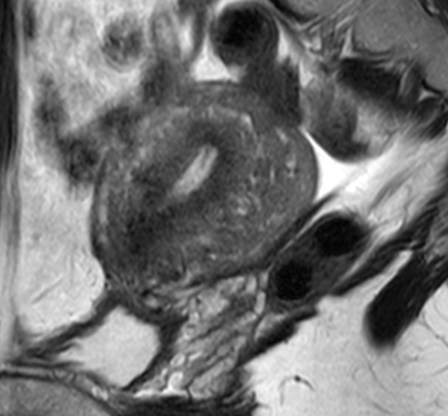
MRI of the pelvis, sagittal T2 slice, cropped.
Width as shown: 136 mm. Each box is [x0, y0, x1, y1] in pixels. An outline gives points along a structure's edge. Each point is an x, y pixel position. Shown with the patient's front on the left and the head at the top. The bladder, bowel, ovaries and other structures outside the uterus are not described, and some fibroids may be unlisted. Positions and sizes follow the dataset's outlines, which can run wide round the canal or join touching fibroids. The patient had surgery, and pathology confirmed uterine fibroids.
The plane lies through the endometrial canal.
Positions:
- Uterus with any fibroids: outline 213,79 259,93 305,145 311,206 255,262 183,285 121,283 98,259 93,238 103,152 159,98
- Endometrial canal: outline 203,146 213,148 215,157 201,179 182,200 159,207 176,180 195,161